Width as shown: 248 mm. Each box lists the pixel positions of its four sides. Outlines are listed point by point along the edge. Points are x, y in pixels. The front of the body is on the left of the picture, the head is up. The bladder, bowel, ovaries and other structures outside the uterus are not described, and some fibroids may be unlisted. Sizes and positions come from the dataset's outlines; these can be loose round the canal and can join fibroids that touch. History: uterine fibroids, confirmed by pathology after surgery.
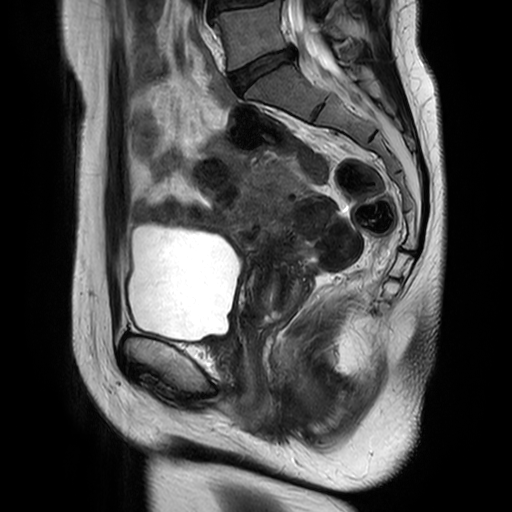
Pelvic MRI, sagittal T2-weighted image.
The slice passes through the endocervical canal, with the endometrium out of plane. Four leiomyomas are recorded on this image. Leiomyoma 1: 2.6 x 2.1 cm. Leiomyoma 2: 2.8 x 1.9 cm, intramural/subserosal. Leiomyoma 3: 2.0 x 1.6 cm, intramural. Leiomyoma 4: 1.2 x 0.8 cm, intramural. All are hypointense to the myometrium on T2. At least two nabothian cysts are seen, the largest 5 mm.
[{"name": "whole uterus", "at": "outline (239, 153) (273, 158) (314, 193) (334, 199) (362, 240) (360, 254) (345, 268) (304, 278) (289, 314) (265, 328) (245, 315) (245, 276) (251, 258) (222, 213) (201, 196) (193, 174) (205, 158)"}, {"name": "endocervical canal", "at": "outline (274, 271) (280, 278) (280, 290) (278, 310) (271, 312) (271, 317) (275, 319) (272, 319) (266, 313) (262, 296)"}, {"name": "leiomyoma 1", "at": "outline (336, 225) (346, 225) (359, 233) (362, 240) (361, 251) (358, 257) (345, 268) (333, 272) (322, 271) (318, 267) (321, 253) (317, 243) (327, 229)"}, {"name": "leiomyoma 2", "at": "outline (208, 157) (221, 159) (231, 171) (231, 180) (239, 191) (239, 197) (231, 207) (214, 210) (212, 197) (198, 185) (193, 170) (198, 162)"}, {"name": "leiomyoma 3", "at": "outline (316, 202) (326, 204) (331, 215) (322, 232) (309, 239) (296, 229) (295, 214) (305, 205)"}, {"name": "leiomyoma 4", "at": "box left=239, top=225, right=259, bottom=243"}, {"name": "nabothian cyst 1", "at": "box left=271, top=311, right=280, bottom=318"}, {"name": "nabothian cyst 2", "at": "box left=265, top=316, right=273, bottom=322"}]